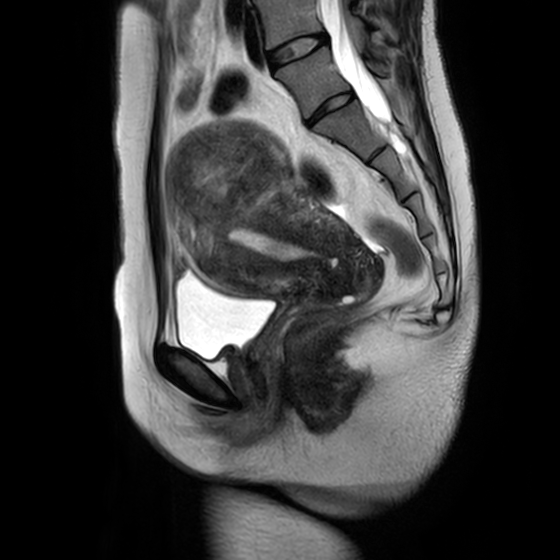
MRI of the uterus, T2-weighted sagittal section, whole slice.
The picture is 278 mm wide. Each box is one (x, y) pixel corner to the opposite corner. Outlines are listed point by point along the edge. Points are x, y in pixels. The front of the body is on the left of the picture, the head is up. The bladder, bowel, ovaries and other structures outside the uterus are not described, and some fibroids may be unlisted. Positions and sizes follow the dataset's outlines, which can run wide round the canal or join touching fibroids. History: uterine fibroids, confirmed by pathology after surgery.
Findings: This image runs through the body of the uterus and its endometrium. There is a 6.3 x 5.0 cm fibroid in the posterior body and fundus. It is about isointense to the myometrium on T2. Endometrial thickness is about 8 mm here. At least two nabothian cysts are seen, the largest 6 mm.
Impression: Uterine fibroid, 6.3 x 5.0 cm in this plane.